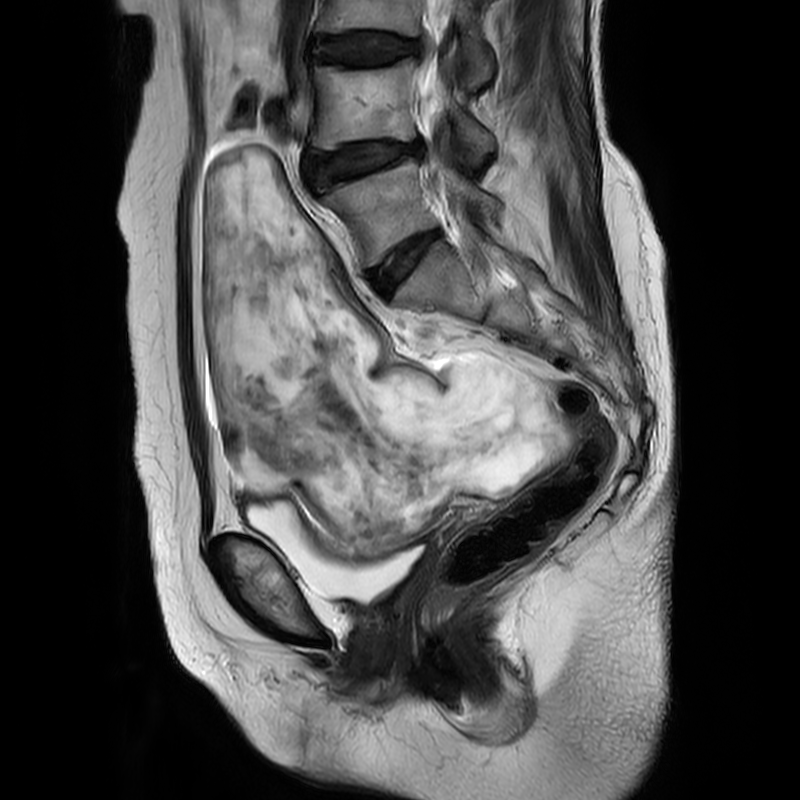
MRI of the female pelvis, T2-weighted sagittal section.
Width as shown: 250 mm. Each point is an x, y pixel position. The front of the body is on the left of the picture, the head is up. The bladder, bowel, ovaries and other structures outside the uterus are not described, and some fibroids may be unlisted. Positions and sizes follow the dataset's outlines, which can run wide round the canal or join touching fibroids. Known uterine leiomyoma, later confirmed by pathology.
The slice passes through fibroid tissue at the edge of the uterus. A leiomyoma measures 14.4 x 8.6 cm. It has heterogeneous T2 signal.